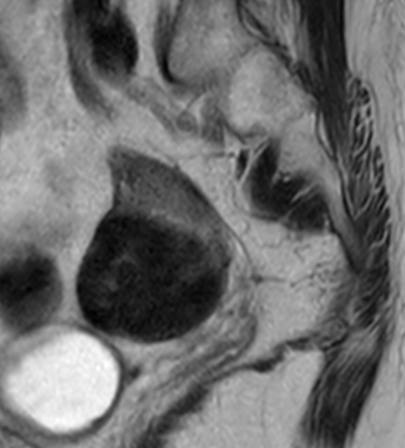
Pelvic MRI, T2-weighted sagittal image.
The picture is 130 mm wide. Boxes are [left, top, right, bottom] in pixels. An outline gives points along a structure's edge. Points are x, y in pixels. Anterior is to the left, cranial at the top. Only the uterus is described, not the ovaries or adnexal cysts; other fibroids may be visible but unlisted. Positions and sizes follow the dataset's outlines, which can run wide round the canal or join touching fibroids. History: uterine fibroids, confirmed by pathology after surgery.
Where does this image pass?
Level: through the edge of the endometrial canal.
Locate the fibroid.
Box [75, 215, 228, 343].
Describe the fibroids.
There is a 51 x 45 mm fibroid in the anterior body and isthmus. It is hypointense to the myometrium on T2.
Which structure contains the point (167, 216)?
Endometrial canal.